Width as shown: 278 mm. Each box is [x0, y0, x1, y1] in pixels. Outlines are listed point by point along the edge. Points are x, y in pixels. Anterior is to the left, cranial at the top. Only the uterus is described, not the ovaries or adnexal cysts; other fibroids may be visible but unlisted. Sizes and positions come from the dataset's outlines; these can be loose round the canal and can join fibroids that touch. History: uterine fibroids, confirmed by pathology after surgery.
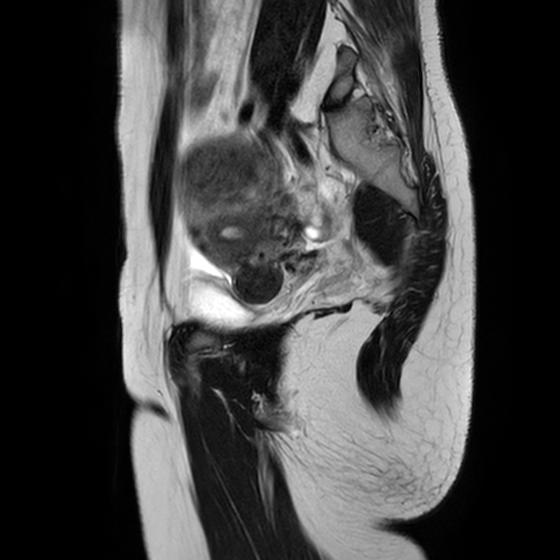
Pelvic MRI, T2-weighted sagittal section.
The plane lies through the body of the uterus and its endometrium. Two fibroids are recorded on this image. Fibroid 1 at (220, 170): 4.1 x 4.0 cm, in the posterior fundus. Fibroid 2 at (258, 284): 2.7 x 2.2 cm, subserosal, off the anterior body, T2 hypointense to the myometrium.